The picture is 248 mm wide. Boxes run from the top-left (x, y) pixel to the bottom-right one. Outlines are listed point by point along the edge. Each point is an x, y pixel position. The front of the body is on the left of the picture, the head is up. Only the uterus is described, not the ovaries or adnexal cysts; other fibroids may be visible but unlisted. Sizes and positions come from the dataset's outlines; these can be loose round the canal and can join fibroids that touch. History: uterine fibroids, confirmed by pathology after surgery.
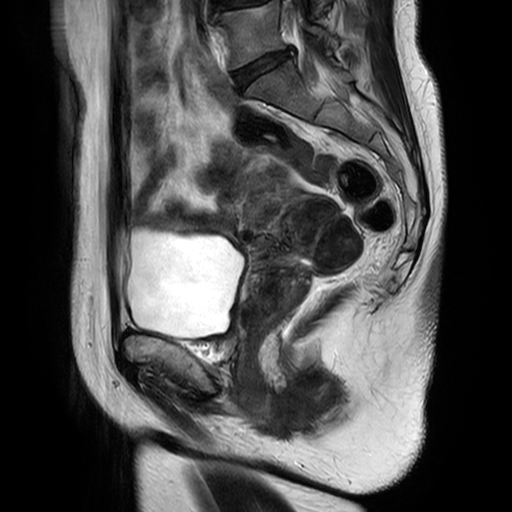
MRI of the uterus, T2-weighted sagittal image, full field of view.
Findings: Level: through the lateral part of the uterus, away from the endometrium. Four leiomyomas are recorded on this image. Leiomyoma 1 at (339, 244): 26 x 22 mm, T2 hypointense to the myometrium. Leiomyoma 2 at (307, 218): 24 x 17 mm, intramural, reaching the serosa, T2 hypointense to the myometrium. Leiomyoma 3 at (219, 178): 14 x 11 mm, T2 hypointense to the myometrium. Leiomyoma 4 at (246, 235): 7 x 6 mm. This slice cuts leiomyoma 1 off-center.
Impression: Uterine leiomyomas; the largest on this image measures 26 x 22 mm.